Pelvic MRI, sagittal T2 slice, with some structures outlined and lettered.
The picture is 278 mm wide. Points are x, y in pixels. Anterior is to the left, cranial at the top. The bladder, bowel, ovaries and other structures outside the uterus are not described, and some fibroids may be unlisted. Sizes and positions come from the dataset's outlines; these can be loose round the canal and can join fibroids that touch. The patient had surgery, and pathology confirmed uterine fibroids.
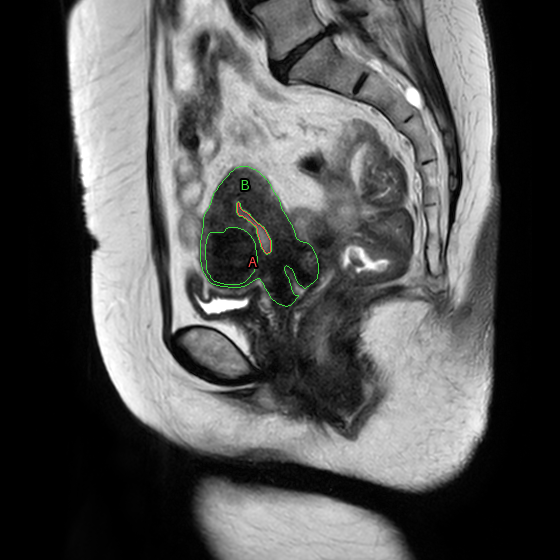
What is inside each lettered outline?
A: endometrial canal
B: myometrium and cervical stroma
This image runs through the endometrial and endocervical canals. The uterus is anteverted. There is a 30 x 28 mm intramural/subserosal fibroid in the anterior body just above the isthmus at (231, 257). It is hypointense to the myometrium on T2.